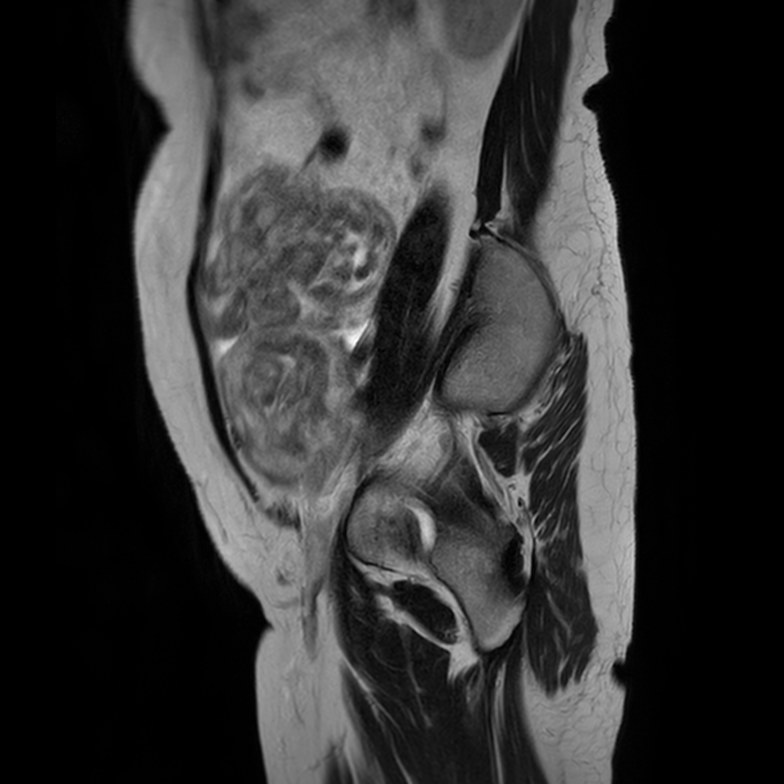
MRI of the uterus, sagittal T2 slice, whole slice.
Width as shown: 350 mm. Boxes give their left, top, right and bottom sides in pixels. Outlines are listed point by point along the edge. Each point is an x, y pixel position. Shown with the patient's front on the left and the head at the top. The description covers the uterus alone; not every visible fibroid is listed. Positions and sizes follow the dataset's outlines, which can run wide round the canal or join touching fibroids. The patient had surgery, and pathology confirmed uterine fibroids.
The plane lies through fibroid tissue at the edge of the uterus. A fibroid measures 146 x 92 mm.
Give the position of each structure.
The fibroid is seen at box left=196, top=164, right=393, bottom=486.